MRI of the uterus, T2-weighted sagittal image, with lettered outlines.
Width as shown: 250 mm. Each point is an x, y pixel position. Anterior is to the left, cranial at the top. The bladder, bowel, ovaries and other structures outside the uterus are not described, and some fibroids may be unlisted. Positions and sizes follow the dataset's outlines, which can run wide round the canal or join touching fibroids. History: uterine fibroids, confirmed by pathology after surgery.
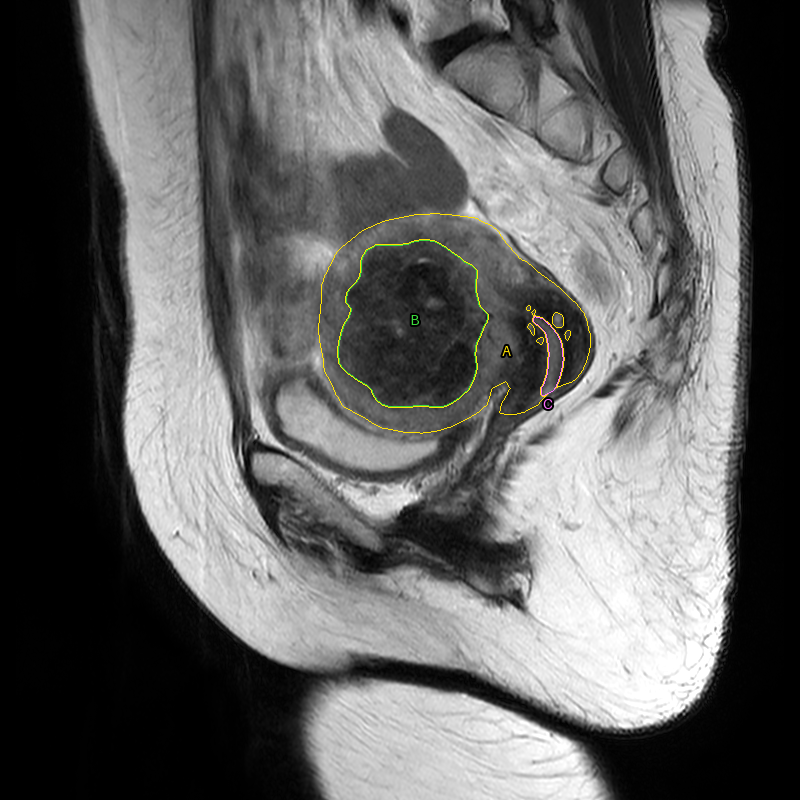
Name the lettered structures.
A: myometrium
B: myoma
C: uterine canal
This image runs through the uterine canal. A 5.5 x 5.1 cm myoma is seen. It is hypointense to the myometrium on T2. There are nabothian cysts, up to 5 mm.